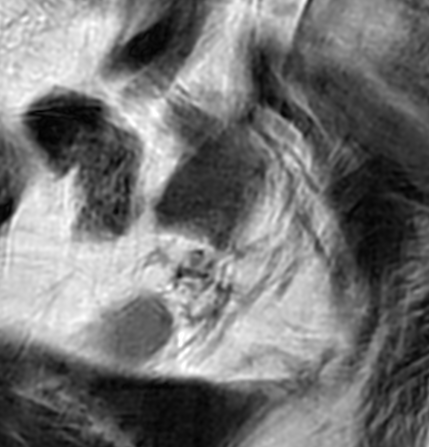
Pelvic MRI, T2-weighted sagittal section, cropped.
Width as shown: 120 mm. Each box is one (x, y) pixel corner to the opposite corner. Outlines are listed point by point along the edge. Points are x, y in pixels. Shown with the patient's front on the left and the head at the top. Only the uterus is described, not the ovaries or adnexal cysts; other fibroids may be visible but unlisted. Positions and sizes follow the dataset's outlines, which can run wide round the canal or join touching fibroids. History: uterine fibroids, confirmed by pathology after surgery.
The slice passes through the lateral part of the uterus, away from the endometrium.
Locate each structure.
The whole uterus is seen at outline 226,146 258,146 269,157 249,232 233,242 207,243 160,227 156,204 172,170 191,154.